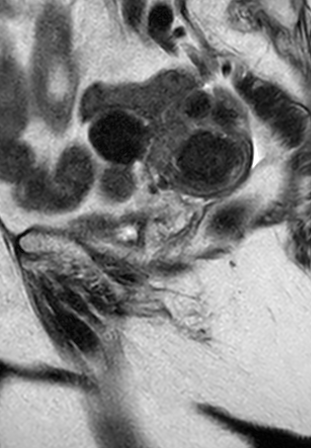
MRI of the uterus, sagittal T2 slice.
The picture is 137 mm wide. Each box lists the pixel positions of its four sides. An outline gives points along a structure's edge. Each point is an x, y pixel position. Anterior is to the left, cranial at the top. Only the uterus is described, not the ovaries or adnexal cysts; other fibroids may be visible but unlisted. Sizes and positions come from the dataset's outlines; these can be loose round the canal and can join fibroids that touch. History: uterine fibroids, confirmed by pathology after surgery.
Level: through the lateral part of the uterus, away from the endometrium. Four fibroids are recorded on this image. Fibroid 1: 3.0 x 2.3 cm, intramural. Fibroid 2: 2.7 x 2.4 cm, subserosal. Fibroid 3: 1.5 x 1.4 cm. Fibroid 4: 1.3 x 1.1 cm, intramural. All are hypointense to the myometrium on T2.
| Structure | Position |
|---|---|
| uterus | outline (213, 83) (230, 89) (251, 125) (253, 159) (244, 178) (230, 190) (194, 196) (173, 190) (148, 160) (117, 162) (99, 156) (89, 135) (99, 114) (123, 111) (148, 126) (173, 100) |
| fibroid 1 | outline (199, 130) (213, 131) (232, 142) (242, 152) (239, 165) (223, 180) (205, 182) (191, 179) (183, 173) (177, 163) (177, 147) |
| fibroid 2 | outline (108, 111) (123, 111) (149, 126) (135, 161) (103, 159) (93, 145) (89, 126) (96, 116) |
| fibroid 3 | outline (191, 91) (202, 91) (211, 96) (209, 112) (202, 120) (197, 120) (182, 112) (183, 100) |
| fibroid 4 | outline (222, 99) (225, 99) (225, 103) (229, 108) (233, 108) (237, 111) (235, 121) (226, 128) (216, 122) (214, 119) (214, 108) |